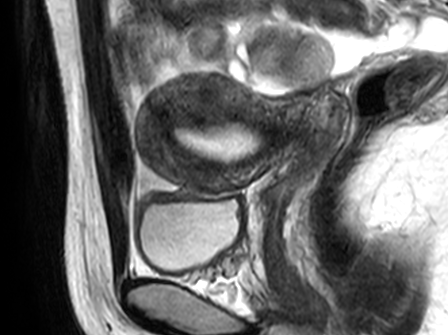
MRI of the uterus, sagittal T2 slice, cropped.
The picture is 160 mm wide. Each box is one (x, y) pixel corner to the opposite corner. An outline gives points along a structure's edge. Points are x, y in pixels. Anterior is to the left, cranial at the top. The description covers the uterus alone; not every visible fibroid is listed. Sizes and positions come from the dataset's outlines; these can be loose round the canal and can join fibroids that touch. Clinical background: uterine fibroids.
The slice passes through the body of the uterus and its endometrium. The endometrium is about 10 mm thick on this image.
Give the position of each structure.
The whole uterus lies at box (135, 73) to (343, 193).
The endometrium occupies box (175, 126) to (260, 160).